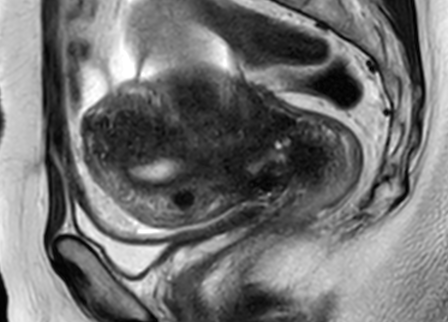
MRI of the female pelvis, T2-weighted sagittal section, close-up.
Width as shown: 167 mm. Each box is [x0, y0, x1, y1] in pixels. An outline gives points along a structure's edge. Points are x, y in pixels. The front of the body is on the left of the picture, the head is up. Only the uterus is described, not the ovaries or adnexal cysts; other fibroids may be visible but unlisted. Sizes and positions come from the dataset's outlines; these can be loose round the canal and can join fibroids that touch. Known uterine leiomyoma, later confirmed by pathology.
The slice passes through the endometrial canal. Five fibroids are recorded on this image. Fibroid 1 at (114, 135): 3.0 x 2.0 cm, at the posterior fundus, T2 hypointense to the myometrium. Fibroid 2 at (195, 102): 1.6 x 1.5 cm, intramural, in the posterior uterine body, T2 hypointense to the myometrium. Fibroid 3 at (229, 119): 9 x 7 mm, intramural, low in the posterior body, near the isthmus. Fibroid 4 at (185, 198): 9 x 7 mm, intramural, in the anterior uterine body. Fibroid 5 at (266, 179): 8 x 7 mm, in the anterior body just above the isthmus. Endometrial thickness is about 6 mm here. There are nabothian cysts, up to 4 mm.